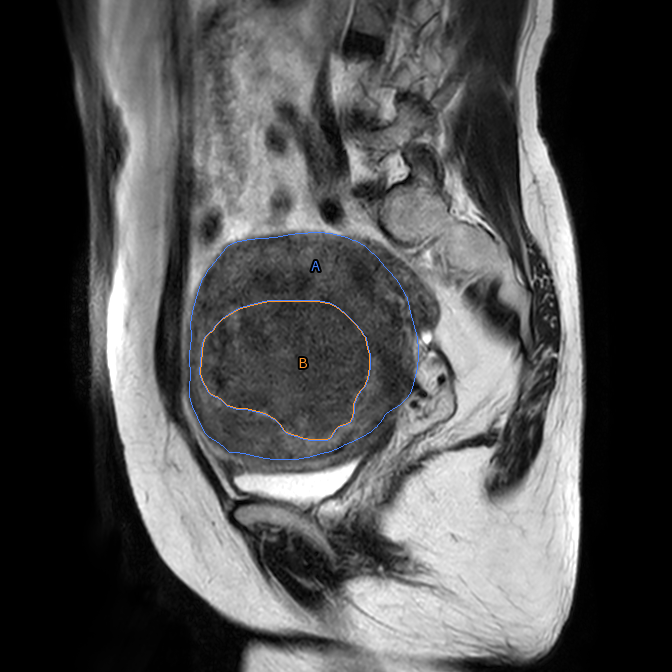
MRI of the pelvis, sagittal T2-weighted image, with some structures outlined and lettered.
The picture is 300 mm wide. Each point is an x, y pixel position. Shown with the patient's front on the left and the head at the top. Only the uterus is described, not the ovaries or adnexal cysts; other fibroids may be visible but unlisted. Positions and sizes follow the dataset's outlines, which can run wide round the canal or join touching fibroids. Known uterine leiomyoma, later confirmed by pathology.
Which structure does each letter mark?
A: myometrium
B: leiomyoma
Level: through the lateral part of the uterus. A leiomyoma measures 7.7 x 6.5 cm. It is T2 isointense to the myometrium.